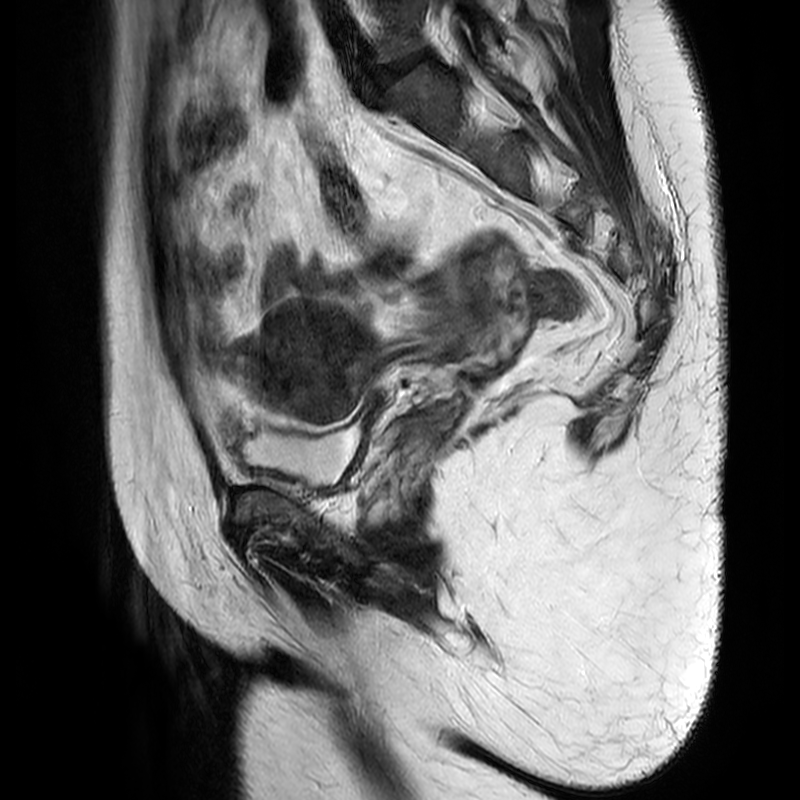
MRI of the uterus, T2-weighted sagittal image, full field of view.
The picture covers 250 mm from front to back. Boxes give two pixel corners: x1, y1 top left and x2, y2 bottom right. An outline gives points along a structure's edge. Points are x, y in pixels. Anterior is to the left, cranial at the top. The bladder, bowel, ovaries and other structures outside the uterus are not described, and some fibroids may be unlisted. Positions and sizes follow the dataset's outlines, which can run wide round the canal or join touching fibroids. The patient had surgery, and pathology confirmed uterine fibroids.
The slice passes through the lateral part of the uterus. A 50 x 41 mm fibroid is seen. It is T2 hypointense to the myometrium.